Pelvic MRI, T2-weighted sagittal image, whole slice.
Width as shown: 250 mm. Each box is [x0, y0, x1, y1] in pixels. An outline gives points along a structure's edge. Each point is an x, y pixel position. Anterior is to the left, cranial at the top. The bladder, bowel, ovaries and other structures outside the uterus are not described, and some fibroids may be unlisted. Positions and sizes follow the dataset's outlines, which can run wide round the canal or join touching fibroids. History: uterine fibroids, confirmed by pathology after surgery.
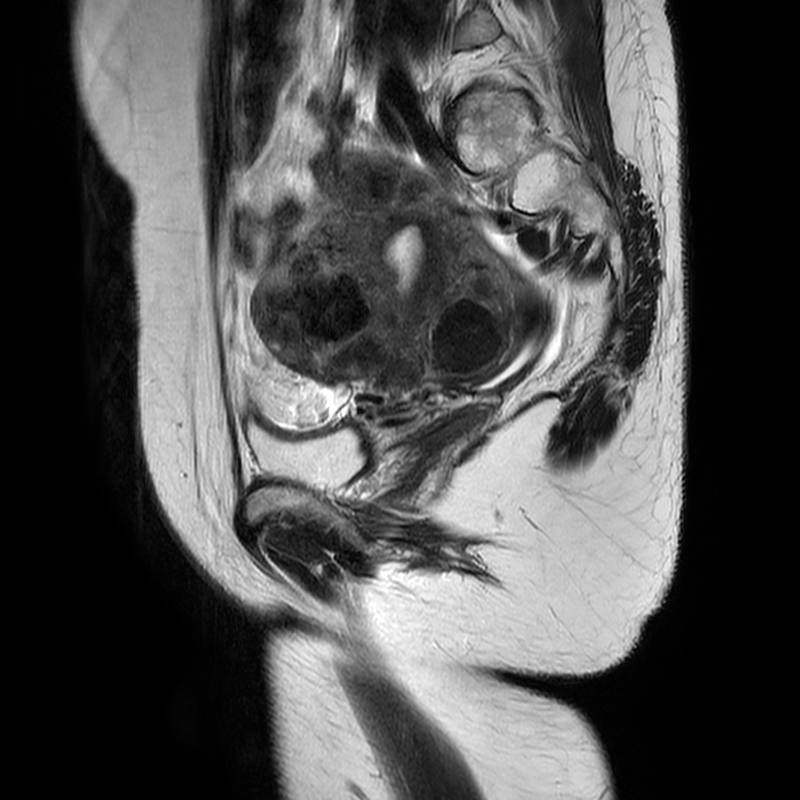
The plane lies through the endometrial canal. This slice shows at least six myomas. Myoma 1: 37 x 22 mm, intramural, in the anterior body, T2 hypointense to the myometrium. Myoma 2: 24 x 21 mm, intramural, in the posterior uterine body, T2 hypointense to the myometrium. Myoma 3: 19 x 15 mm, intramural, at the anterior fundus, T2 hypointense to the myometrium. Myoma 4: 11 x 8 mm, intramural, in the anterior uterine body, T2 hypointense to the myometrium. Myoma 5: 10 x 6 mm, intramural, in the fundus. Myoma 6: 8 x 7 mm, intramural, in the posterior uterine body. The distance from myoma 1 to the endometrium is 10 mm.
The uterus with any fibroids occupies box [249, 150, 516, 394].
The endometrial canal lies at box [381, 223, 426, 300].
Myoma 1 lies at box [252, 274, 369, 342].
Myoma 2 occupies box [431, 299, 502, 374].
Myoma 3 lies at box [339, 163, 397, 209].
Myoma 4: box [289, 254, 319, 279].
Myoma 5 is seen at box [399, 180, 426, 207].
Myoma 6 occupies box [470, 275, 492, 296].